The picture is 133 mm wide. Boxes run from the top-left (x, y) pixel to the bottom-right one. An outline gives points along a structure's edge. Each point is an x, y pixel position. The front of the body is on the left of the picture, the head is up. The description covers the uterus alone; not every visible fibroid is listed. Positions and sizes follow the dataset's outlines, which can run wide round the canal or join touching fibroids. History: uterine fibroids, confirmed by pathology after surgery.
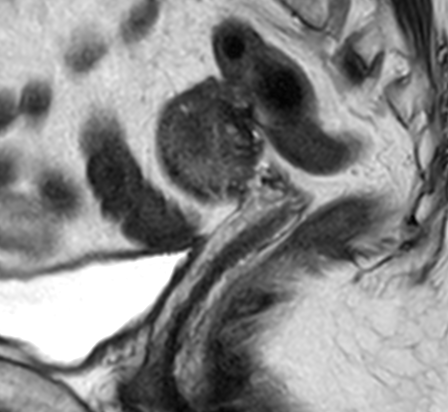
Pelvic MRI, sagittal T2-weighted image, close-up.
The slice passes through the lateral part of the uterus, away from the endometrium.
The whole uterus occupies box (161, 90) to (258, 201).